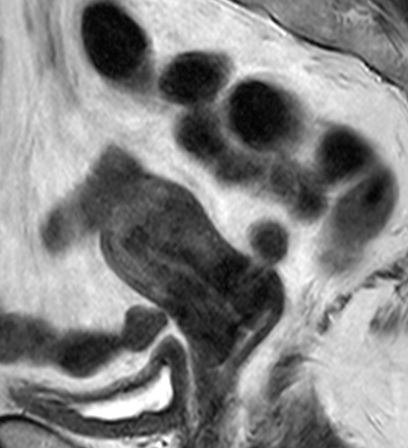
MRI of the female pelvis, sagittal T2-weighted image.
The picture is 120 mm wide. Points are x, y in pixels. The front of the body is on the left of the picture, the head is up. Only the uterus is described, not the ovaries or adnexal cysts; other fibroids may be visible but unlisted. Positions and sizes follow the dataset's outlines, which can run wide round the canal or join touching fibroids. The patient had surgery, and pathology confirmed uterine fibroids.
Findings: The slice passes through the endometrial and endocervical canals. There is a 9 x 7 mm fibroid.
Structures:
- Myometrium: (177, 226)
- Endometrial canal: (167, 261)
- Fibroid: (137, 239)
Impression: Uterine fibroid, 9 x 7 mm in this plane.